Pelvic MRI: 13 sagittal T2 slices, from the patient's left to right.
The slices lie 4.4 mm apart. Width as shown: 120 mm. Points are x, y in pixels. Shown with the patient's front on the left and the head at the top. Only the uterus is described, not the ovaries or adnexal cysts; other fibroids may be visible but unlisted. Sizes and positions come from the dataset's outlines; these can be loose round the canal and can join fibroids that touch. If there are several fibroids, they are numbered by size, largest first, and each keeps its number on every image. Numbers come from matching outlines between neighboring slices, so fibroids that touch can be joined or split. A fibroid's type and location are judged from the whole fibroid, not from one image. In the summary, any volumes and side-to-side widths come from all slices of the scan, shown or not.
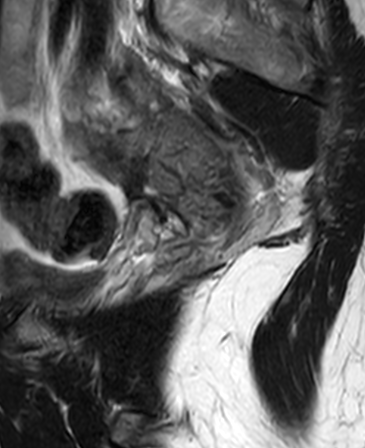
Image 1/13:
The slice passes through the left lateral part of the uterus.
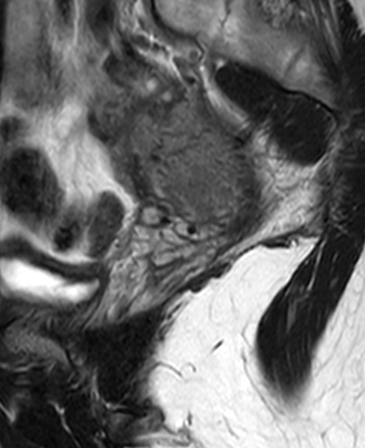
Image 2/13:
The plane lies through the left lateral part of the uterus.
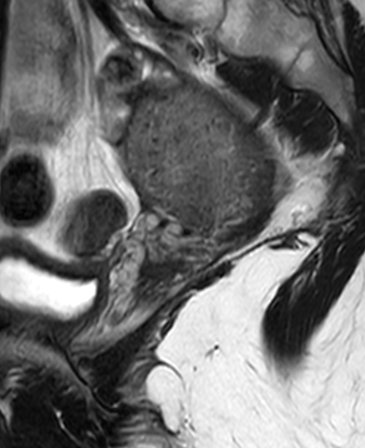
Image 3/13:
This image runs through the left lateral part of the uterus, away from the endometrium.
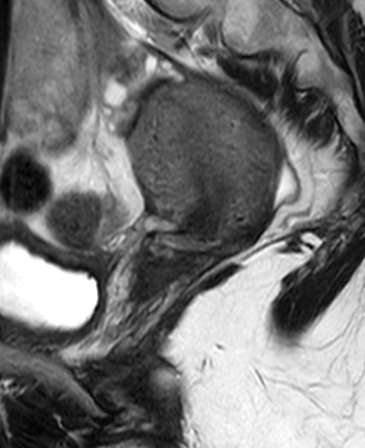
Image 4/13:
Level: through the edge of the endometrial canal.
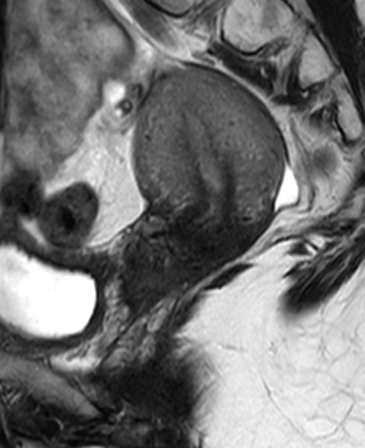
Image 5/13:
The slice passes through the endometrial canal.
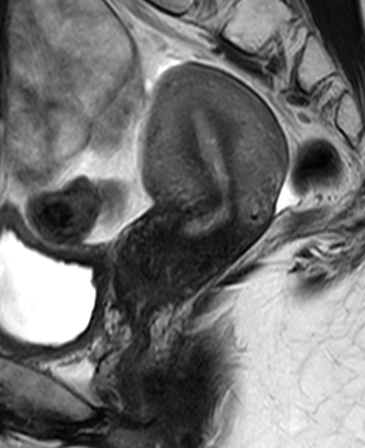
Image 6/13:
Level: through the endometrial canal.
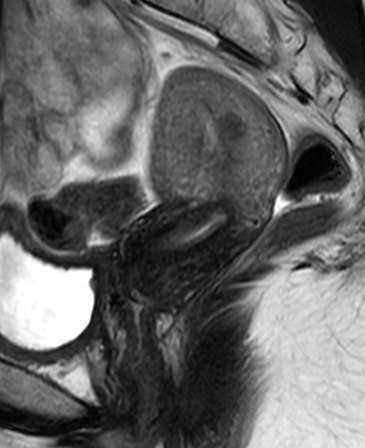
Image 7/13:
The slice passes through the endocervical canal and the edge of the endometrial canal. There is a 1.1 x 0.9 cm intramural fibroid high in the posterior body, near the fundus at (230, 125). On T2 it is hypointense relative to the myometrium.
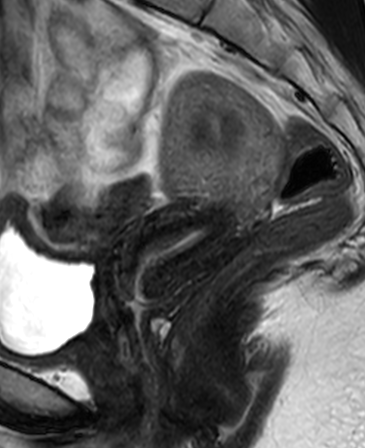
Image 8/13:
Level: through the endocervical canal and the edge of the endometrial canal.
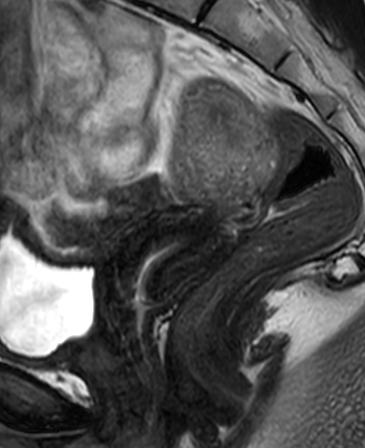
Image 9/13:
Level: through the endocervical canal and the edge of the endometrial canal.
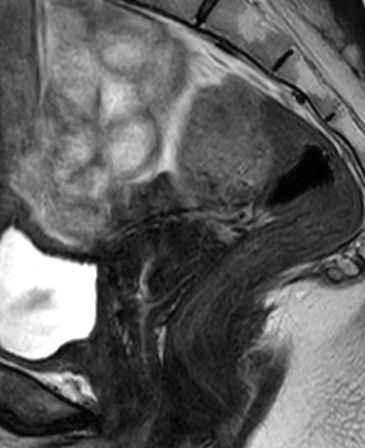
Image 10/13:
The plane lies through the cervix and its canal but beside the endometrium.
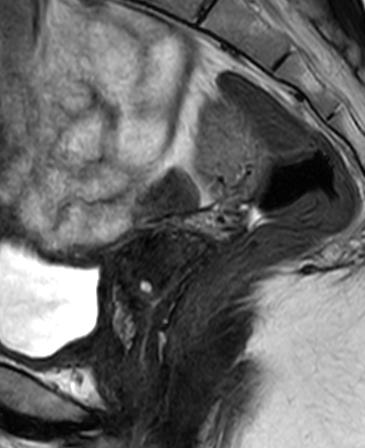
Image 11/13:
The plane lies through the right lateral part of the uterus, away from the endometrium. There is a nabothian cyst of 4 mm.
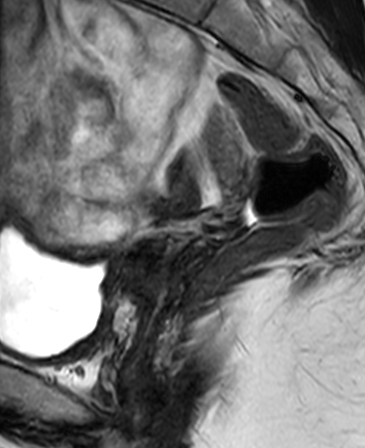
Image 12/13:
The slice passes through the right lateral part of the uterus.
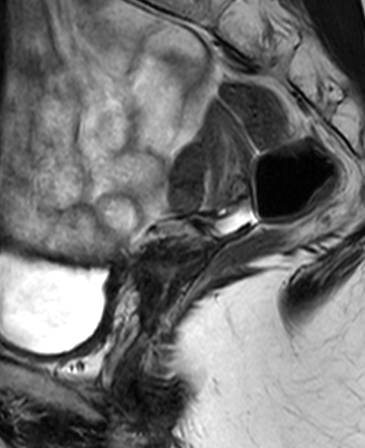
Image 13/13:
The slice passes through the cervix, with little or none of the uterine body in plane.
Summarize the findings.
- A single fibroid is recorded.
- The fibroid (image 7): 1.1 x 0.9 cm, intramural, high in the posterior body, near the fundus, T2 hypointense to the myometrium.
- One nabothian cyst of 4 mm.